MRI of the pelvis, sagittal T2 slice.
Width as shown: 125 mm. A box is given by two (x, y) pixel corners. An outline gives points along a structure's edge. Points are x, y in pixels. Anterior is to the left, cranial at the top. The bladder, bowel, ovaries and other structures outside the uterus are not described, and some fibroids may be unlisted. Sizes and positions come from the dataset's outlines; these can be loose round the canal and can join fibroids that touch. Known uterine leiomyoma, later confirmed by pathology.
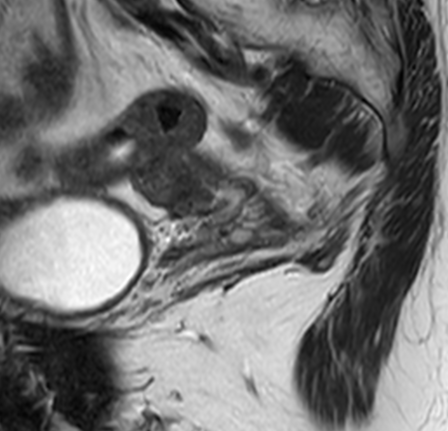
This image runs through the lateral part of the uterus, away from the endometrium.
The uterus lies at outline (164, 146) (179, 146) (219, 171) (223, 186) (213, 206) (195, 213) (173, 213) (134, 188) (129, 179) (136, 164) (146, 153).